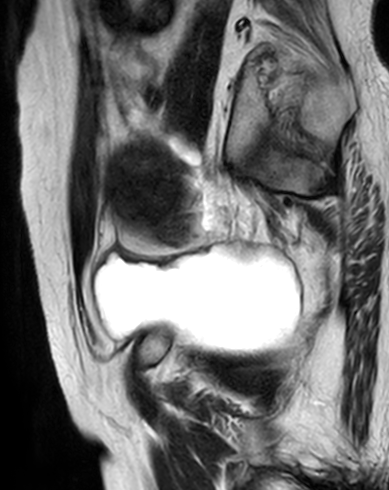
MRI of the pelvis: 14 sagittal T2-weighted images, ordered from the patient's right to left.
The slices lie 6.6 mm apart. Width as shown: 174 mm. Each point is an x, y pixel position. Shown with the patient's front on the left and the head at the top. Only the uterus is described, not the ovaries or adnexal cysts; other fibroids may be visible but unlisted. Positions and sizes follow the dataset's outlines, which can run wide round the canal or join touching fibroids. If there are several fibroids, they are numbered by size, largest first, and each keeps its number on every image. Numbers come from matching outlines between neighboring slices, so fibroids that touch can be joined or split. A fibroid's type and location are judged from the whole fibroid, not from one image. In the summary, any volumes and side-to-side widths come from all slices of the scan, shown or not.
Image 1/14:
Level: through the right lateral part of the uterus. One leiomyoma is recorded on this image. Leiomyoma 1: 38 x 32 mm, T2 hypointense to the myometrium. Points: myometrium (183, 225), leiomyoma 1 (141, 185).
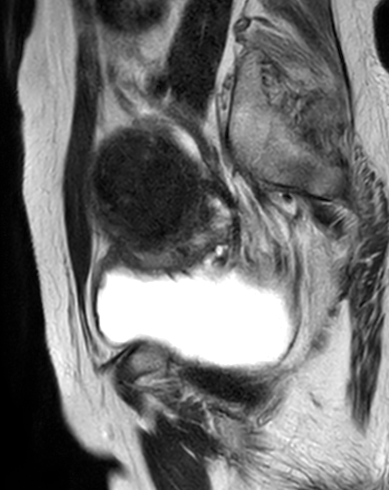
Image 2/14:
The plane lies through the right lateral part of the uterus. At least one leiomyoma is seen. Leiomyoma 1: 49 x 38 mm, T2 hypointense to the myometrium. Points: myometrium (150, 127), leiomyoma 1 (148, 193).
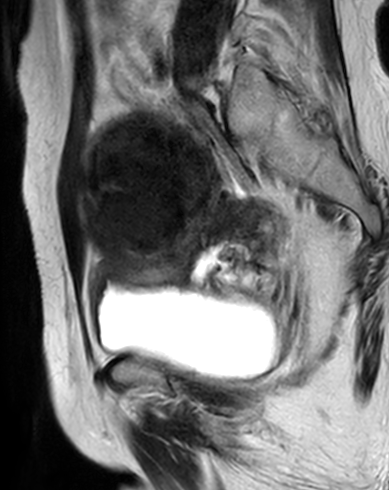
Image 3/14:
The slice passes through the right lateral part of the uterus. One leiomyoma is recorded on this image. Leiomyoma 1: 64 x 59 mm, intramural/subserosal, T2 hypointense to the myometrium. Points: myometrium (258, 226), leiomyoma 1 (142, 179).
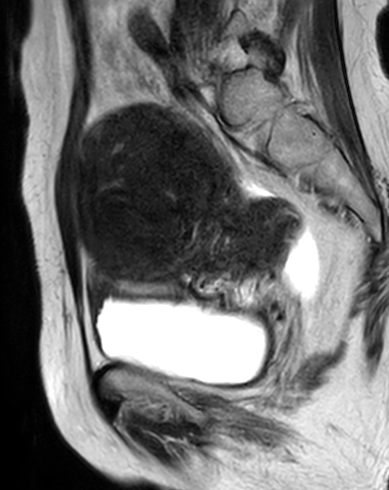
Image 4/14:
The slice passes through the right lateral part of the uterus. One leiomyoma is recorded on this image. Leiomyoma 1: 79 x 63 mm, intramural/subserosal, T2 hypointense to the myometrium. Points: myometrium (238, 239), leiomyoma 1 (149, 173).
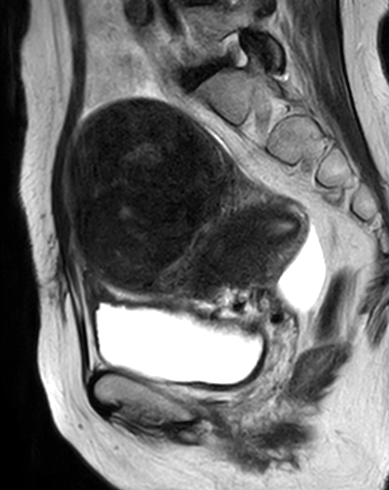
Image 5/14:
Level: through the endometrial canal. One leiomyoma is recorded on this image. Leiomyoma 1: 86 x 70 mm, intramural/subserosal, T2 hypointense to the myometrium. Points: myometrium (235, 250), endometrial canal (280, 227), leiomyoma 1 (143, 178).
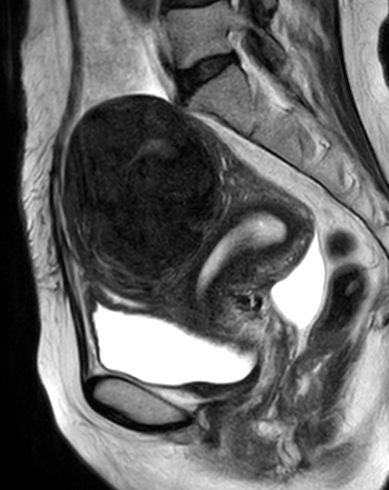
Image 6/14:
The plane lies through the endometrial canal. At least one leiomyoma is seen. Leiomyoma 1: 88 x 72 mm, intramural/subserosal, T2 hypointense to the myometrium. Points: myometrium (245, 192), endometrium (252, 231), leiomyoma 1 (139, 189).
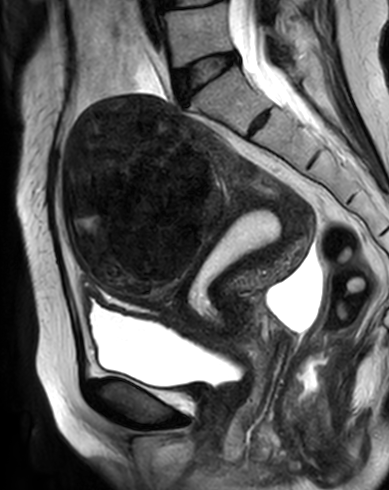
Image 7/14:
The slice passes through the endometrial canal. At least one leiomyoma is seen. Leiomyoma 1: 90 x 73 mm, intramural/subserosal, T2 hypointense to the myometrium. Points: myometrium (238, 292), endometrium (255, 229), leiomyoma 1 (141, 198).
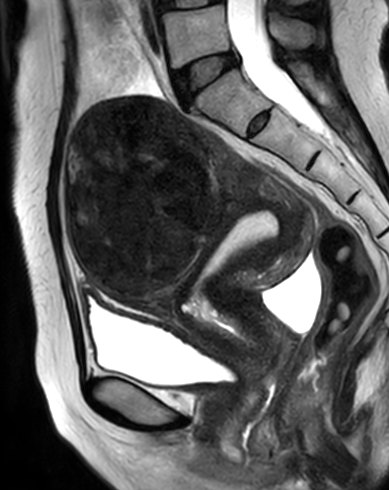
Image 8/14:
This image runs through the endometrial canal. At least one leiomyoma is seen. Leiomyoma 1: 89 x 70 mm, intramural/subserosal, T2 hypointense to the myometrium. Endometrial thickness is about 12 mm here. There are nabothian cysts, up to 4 mm. Points: myometrium (235, 290), endometrium (249, 230), leiomyoma 1 (142, 192), nabothian cyst (182, 306), nabothian cyst (213, 312).
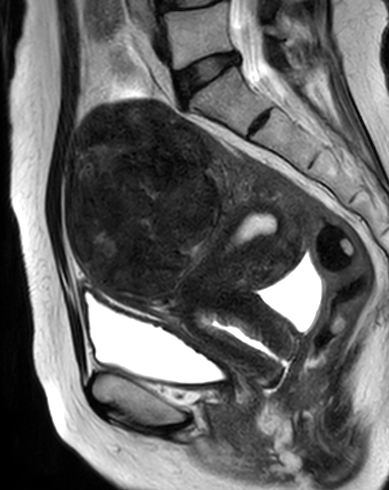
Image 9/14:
Level: along the endocervical canal and up the endometrial canal. One leiomyoma is recorded on this image. Leiomyoma 1: 94 x 75 mm, intramural/subserosal, T2 hypointense to the myometrium. Points: myometrium (224, 285), endocervical canal (228, 329), endometrium (255, 224), leiomyoma 1 (143, 190).
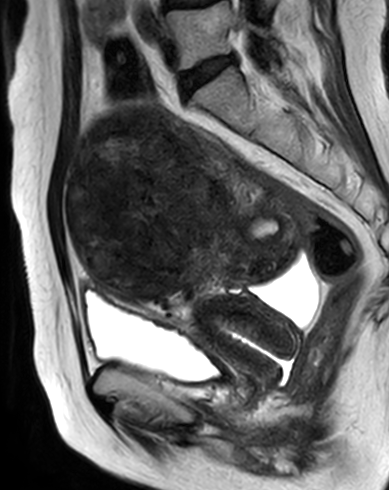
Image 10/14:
The slice passes along the endocervical canal and up the endometrial canal. One leiomyoma is recorded on this image. Leiomyoma 1: 88 x 72 mm, intramural/subserosal, T2 hypointense to the myometrium. Points: myometrium (242, 259), endocervical canal (282, 363), endometrium (261, 228), leiomyoma 1 (146, 211).
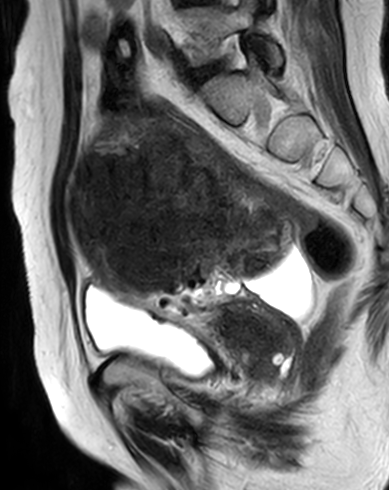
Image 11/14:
This image runs through the left lateral part of the uterus, away from the endometrium. At least one leiomyoma is seen. Leiomyoma 1: 76 x 66 mm, intramural/subserosal, T2 hypointense to the myometrium. There is a nabothian cyst of 6 mm. Points: myometrium (257, 238), leiomyoma 1 (156, 215), nabothian cyst (280, 359).
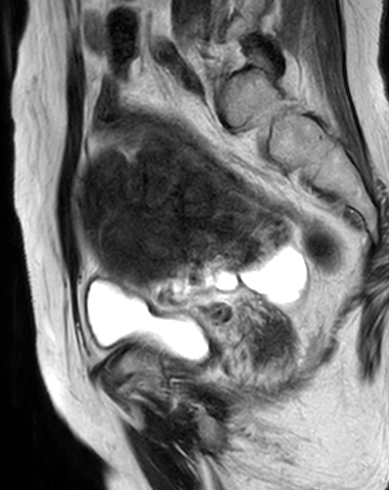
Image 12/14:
This image runs through the left lateral part of the uterus, away from the endometrium. At least one leiomyoma is seen. Leiomyoma 1: 69 x 63 mm, intramural/subserosal, T2 hypointense to the myometrium. Points: myometrium (240, 232), leiomyoma 1 (135, 215).
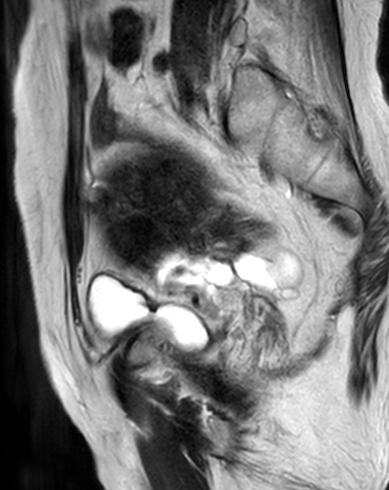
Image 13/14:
The slice passes through the left lateral part of the uterus, away from the endometrium. At least one leiomyoma is seen. Leiomyoma 1: 53 x 48 mm, T2 hypointense to the myometrium. Points: myometrium (226, 231), leiomyoma 1 (139, 210).
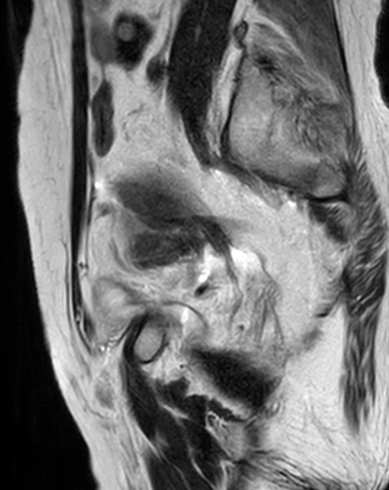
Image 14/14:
The plane lies through fibroid tissue at the edge of the uterus. At least two leiomyomas are seen. Leiomyoma 1: 35 x 17 mm. Leiomyoma 2: 26 x 17 mm, in the left lateral body. Points: leiomyoma 1 (154, 209), leiomyoma 2 (148, 251).
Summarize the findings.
- Uterine size with any fibroids: about 149 x 100 x 92 mm, 520 mL.
- At least two leiomyomas are recorded.
- Leiomyoma 1, the largest (image 9): 94 x 75 x 92 mm, intramural/subserosal, T2 hypointense to the myometrium.
- Leiomyoma 2 (image 14): 26 x 17 mm, in the left lateral body.
- The leiomyomas together take up about 306 mL.
- Nabothian cysts measure up to 6 mm.
- Pathology after surgery confirmed uterine fibroids.